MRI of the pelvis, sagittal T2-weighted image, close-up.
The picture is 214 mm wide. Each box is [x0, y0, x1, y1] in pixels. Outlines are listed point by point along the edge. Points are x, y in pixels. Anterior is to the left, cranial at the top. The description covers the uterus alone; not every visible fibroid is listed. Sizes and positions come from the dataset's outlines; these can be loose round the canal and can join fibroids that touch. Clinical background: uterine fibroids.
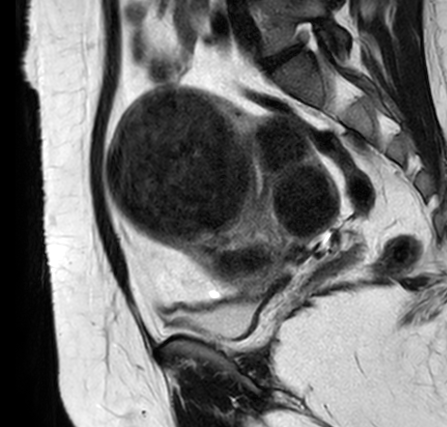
Findings: The slice passes through the endometrial canal. This slice shows at least four fibroids. Fibroid 1 at (175, 166): 76 x 68 mm, transmural (submucosal/subserosal), in the fundus. Fibroid 2 at (303, 202): 34 x 30 mm, in the posterior uterine body. Fibroid 3 at (281, 143): 28 x 26 mm, at the posterior fundus. Fibroid 4 at (238, 262): 27 x 15 mm, intramural, in the anterior body just above the isthmus. All are T2 hypointense to the myometrium.
Impression: Uterine fibroids; the largest on this image measures 76 x 68 mm.